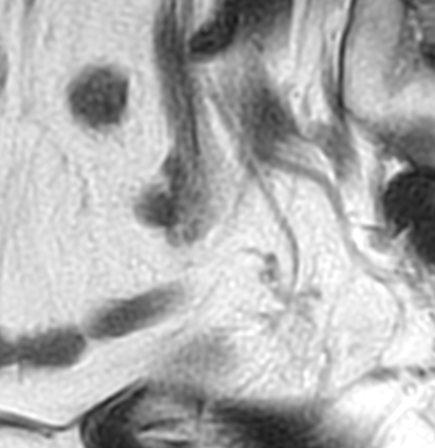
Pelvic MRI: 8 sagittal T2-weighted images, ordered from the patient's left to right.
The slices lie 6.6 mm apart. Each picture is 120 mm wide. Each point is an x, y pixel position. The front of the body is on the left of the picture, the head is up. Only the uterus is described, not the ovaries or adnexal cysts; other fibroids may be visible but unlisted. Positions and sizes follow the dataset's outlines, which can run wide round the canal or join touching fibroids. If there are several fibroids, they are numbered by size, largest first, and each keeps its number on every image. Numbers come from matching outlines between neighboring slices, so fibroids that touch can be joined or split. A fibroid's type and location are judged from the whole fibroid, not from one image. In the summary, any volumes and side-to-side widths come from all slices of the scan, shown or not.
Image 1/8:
Level: through fibroid tissue at the edge of the uterus. A 10 x 10 mm subserosal fibroid is seen off the left lateral fundus at (159, 209).
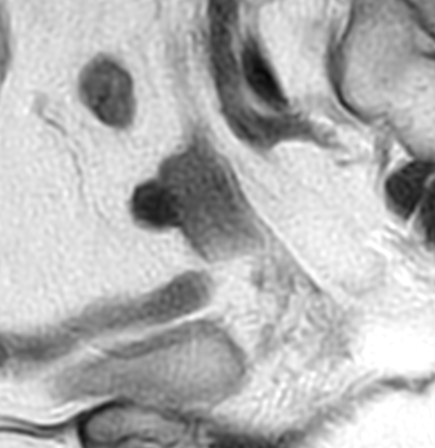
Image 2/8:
Level: through the left lateral part of the uterus, away from the endometrium. A subserosal fibroid off the left lateral fundus at (155, 207) measures 15 x 14 mm. On T2 it is hypointense relative to the myometrium.
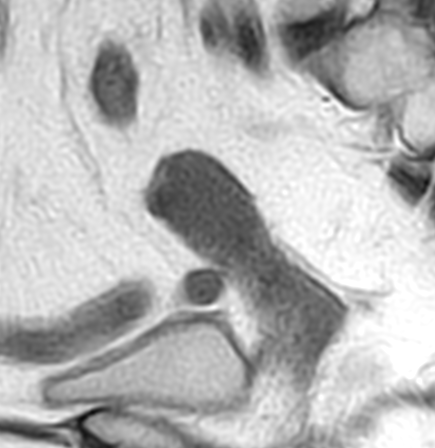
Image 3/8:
This image runs through the myometrium beside the endometrial canal. There is a 9 x 7 mm fibroid off the left lateral fundus at (157, 200).
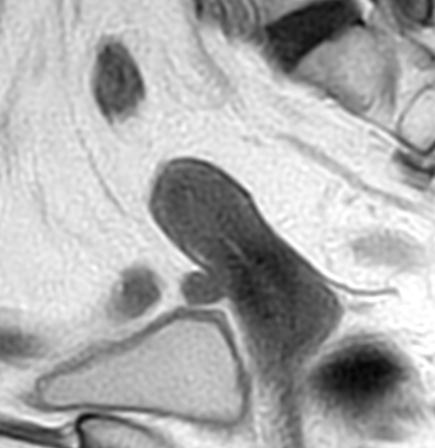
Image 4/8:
This image runs along the endocervical canal and up the endometrial canal.
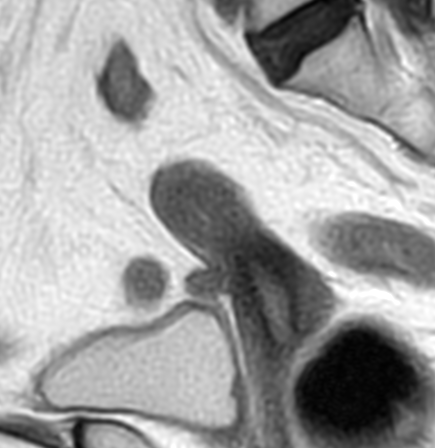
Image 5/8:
This image runs through the endocervical canal and the edge of the endometrial canal.
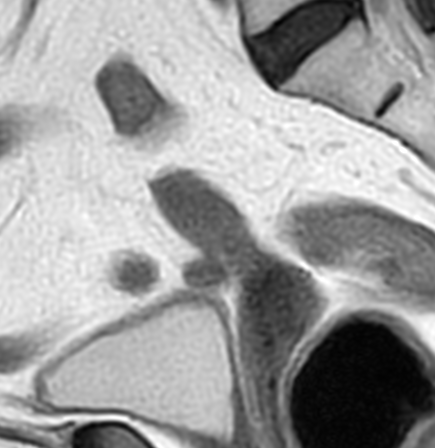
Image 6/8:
The plane lies through the myometrium beside the endometrial canal.
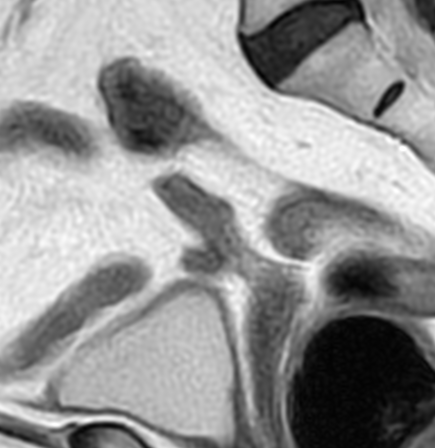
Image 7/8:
The plane lies through the right lateral part of the uterus.
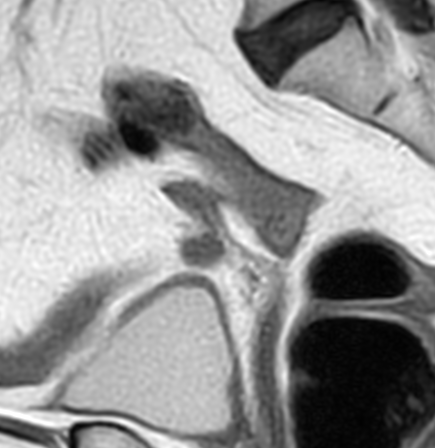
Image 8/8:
Level: through the right lateral part of the uterus, away from the endometrium.
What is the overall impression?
The uterus lies anteverted. Uterine size with any fibroids: about 63 x 29 x 53 mm, 40 mL. A single fibroid is recorded. The fibroid (image 2): 15 x 14 mm, subserosal, off the left lateral fundus, T2 hypointense to the myometrium.